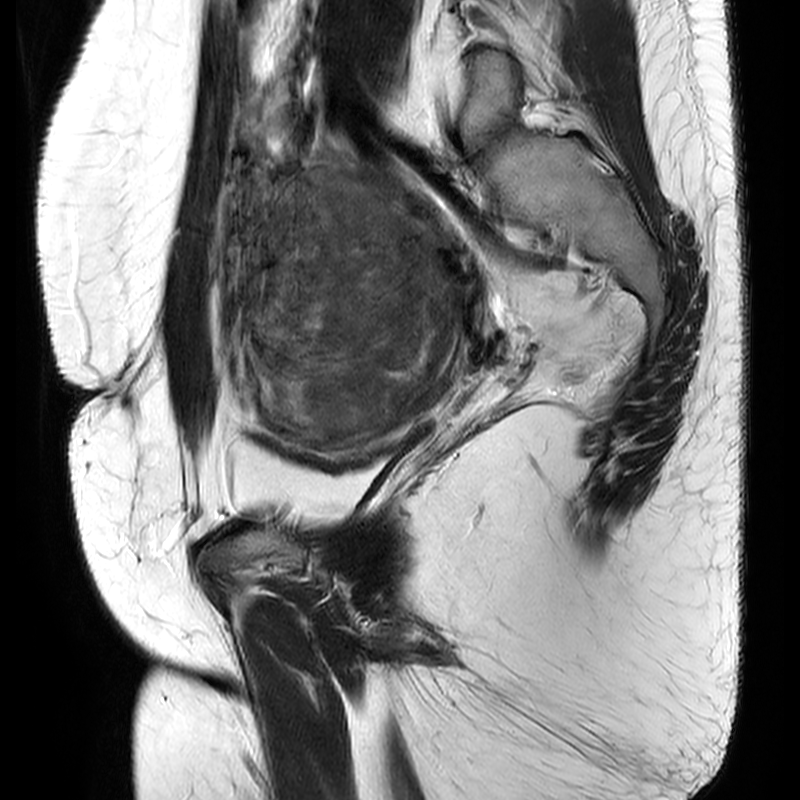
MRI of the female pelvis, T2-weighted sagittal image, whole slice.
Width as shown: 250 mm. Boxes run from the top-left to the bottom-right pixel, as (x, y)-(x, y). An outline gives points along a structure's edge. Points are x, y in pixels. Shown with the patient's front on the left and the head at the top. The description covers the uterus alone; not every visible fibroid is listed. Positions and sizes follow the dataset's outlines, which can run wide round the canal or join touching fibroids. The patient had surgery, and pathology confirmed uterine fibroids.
The plane lies through the lateral part of the uterus. A fibroid measures 85 x 65 mm. It is about isointense to the myometrium on T2.